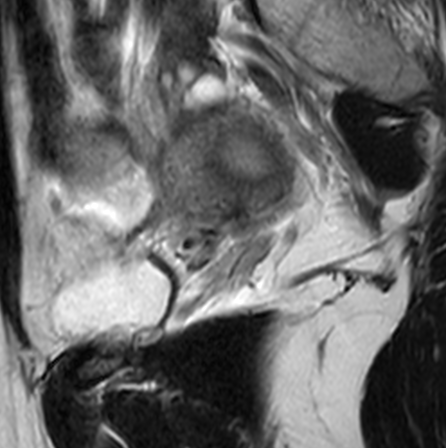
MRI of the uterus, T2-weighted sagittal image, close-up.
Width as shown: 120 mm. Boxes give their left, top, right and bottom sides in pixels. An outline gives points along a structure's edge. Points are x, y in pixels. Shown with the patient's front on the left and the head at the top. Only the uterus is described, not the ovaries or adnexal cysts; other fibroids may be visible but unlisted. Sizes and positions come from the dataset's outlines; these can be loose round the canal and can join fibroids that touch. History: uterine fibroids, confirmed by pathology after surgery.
Level: through the body of the uterus and its endometrium.
The uterus with any fibroids occupies box left=160, top=106, right=290, bottom=227.
The endometrial canal occupies box left=225, top=139, right=269, bottom=179.